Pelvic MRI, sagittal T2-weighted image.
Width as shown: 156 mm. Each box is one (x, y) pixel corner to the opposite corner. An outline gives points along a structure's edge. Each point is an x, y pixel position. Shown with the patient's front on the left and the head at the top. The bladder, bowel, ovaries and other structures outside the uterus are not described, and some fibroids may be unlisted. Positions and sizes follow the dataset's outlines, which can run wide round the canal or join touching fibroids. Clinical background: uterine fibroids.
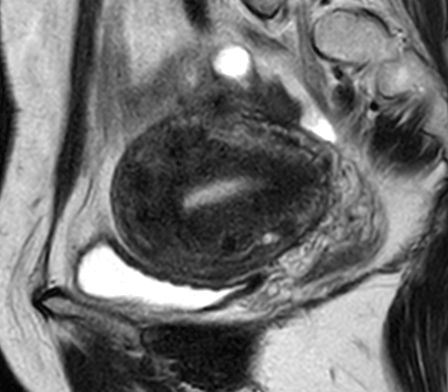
The plane lies through the endometrial canal. The endometrium is about 7 mm thick on this image.
The uterus occupies outline 212,106 256,110 323,143 337,160 342,193 316,223 262,264 199,280 137,256 116,230 110,184 134,139 173,114.
Endometrium: outline 223,179 257,179 272,186 203,204 192,212 182,209 182,196 194,184.